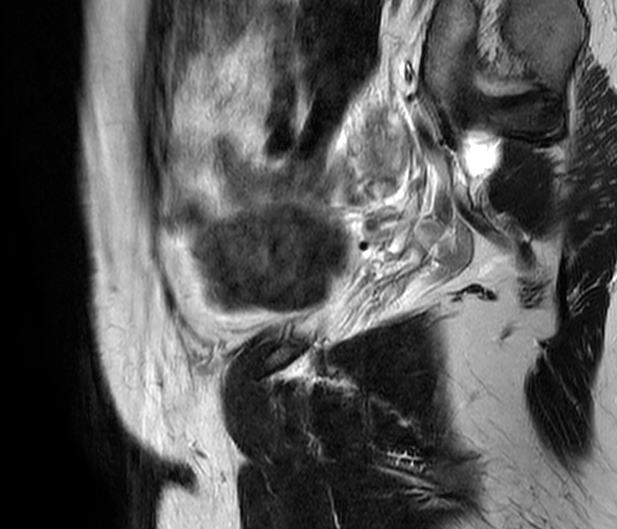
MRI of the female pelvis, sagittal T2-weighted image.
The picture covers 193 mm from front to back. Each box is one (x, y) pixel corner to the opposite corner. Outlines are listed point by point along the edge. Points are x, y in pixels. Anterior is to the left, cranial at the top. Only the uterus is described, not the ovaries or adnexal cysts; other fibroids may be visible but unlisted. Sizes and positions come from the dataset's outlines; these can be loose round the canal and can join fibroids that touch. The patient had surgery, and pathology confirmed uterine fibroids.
The plane lies through a fibroid, away from the endometrium. There is a 49 x 35 mm fibroid.
Fibroid: outline 252,205 305,206 342,225 347,251 320,303 285,313 210,309 192,244.